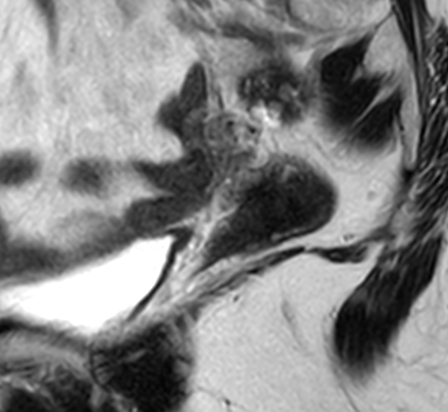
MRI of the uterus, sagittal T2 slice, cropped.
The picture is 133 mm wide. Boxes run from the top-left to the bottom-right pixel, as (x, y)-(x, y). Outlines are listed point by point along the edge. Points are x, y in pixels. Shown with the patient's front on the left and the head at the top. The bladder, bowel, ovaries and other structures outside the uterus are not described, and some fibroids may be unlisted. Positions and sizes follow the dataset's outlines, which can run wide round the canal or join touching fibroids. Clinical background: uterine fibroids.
The slice passes through the cervix.
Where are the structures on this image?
The cervix is seen at box (236, 174)-(329, 235).